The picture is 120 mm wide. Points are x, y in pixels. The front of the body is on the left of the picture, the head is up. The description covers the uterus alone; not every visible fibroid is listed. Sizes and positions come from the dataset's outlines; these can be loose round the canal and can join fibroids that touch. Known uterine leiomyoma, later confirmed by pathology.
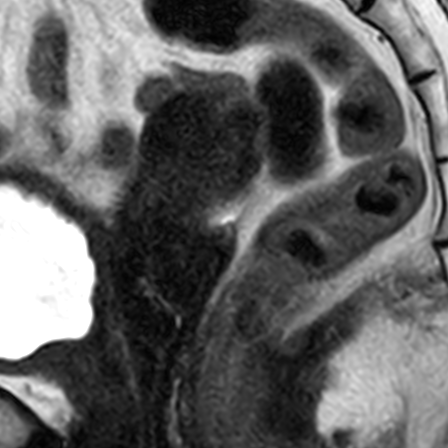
MRI of the uterus, T2-weighted sagittal section, magnified view.
Level: through the cervix and its canal but beside the endometrium. There is a 23 x 14 mm intramural/subserosal fibroid. It lies mostly within the myometrium and has a subserosal part.
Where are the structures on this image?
The myometrium lies at (152, 240).
The endocervical canal is seen at (149, 290).
The fibroid lies at (179, 122).